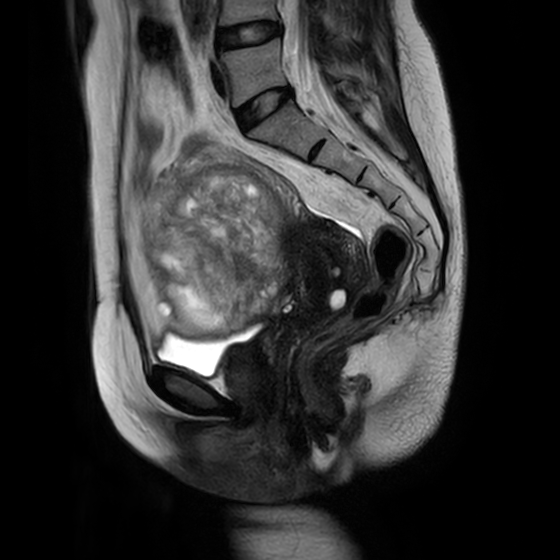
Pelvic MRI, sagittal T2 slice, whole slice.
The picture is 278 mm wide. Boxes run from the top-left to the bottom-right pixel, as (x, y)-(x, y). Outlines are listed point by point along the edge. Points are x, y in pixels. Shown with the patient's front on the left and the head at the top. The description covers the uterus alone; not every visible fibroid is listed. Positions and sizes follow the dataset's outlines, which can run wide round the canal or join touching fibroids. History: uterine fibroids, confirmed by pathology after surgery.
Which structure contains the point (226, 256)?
Fibroid.
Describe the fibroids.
An 87 x 71 mm intramural/subserosal fibroid is seen. It bulges the serosal contour. It is heterogeneous on T2, with areas of lower and higher signal.
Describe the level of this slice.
This image runs through the cervix and its canal but beside the endometrium.
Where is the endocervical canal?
Box (326, 256)-(331, 276).
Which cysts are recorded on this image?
There are nabothian cysts, up to 11 mm.